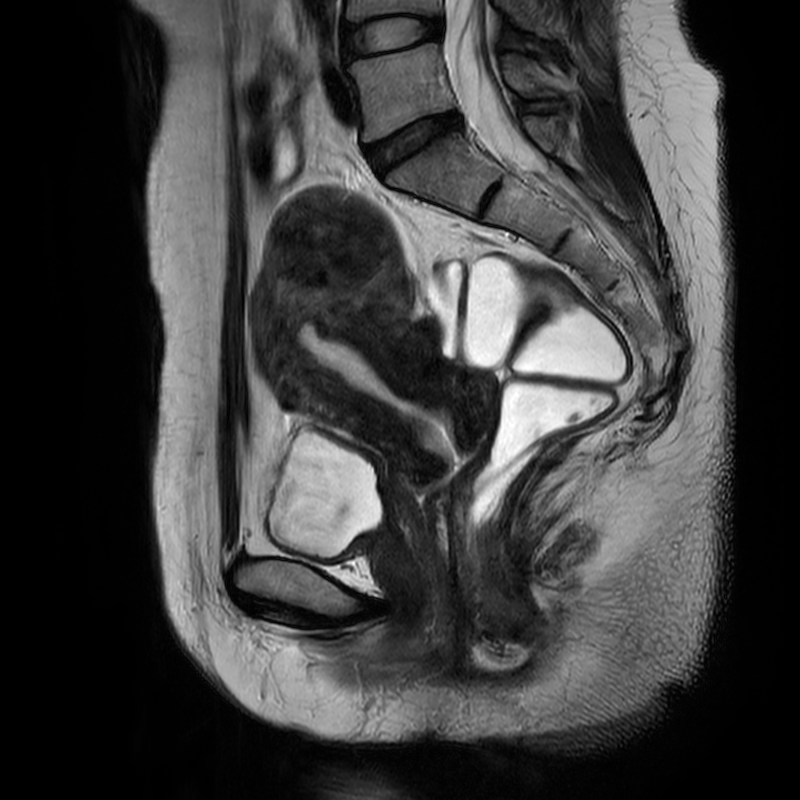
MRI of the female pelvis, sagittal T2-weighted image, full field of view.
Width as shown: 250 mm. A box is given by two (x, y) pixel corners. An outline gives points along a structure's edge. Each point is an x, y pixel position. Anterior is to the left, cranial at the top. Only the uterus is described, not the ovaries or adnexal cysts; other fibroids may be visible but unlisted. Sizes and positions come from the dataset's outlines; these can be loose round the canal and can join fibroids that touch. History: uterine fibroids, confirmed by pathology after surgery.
Level: along the endocervical canal and up the endometrial canal. Anteverted uterus. Size of the uterus in this plane: 100 x 70 mm, leiomyomas included. At least two leiomyomas are seen. Leiomyoma 1 at (330, 242): 38 x 34 mm, intramural/subserosal, at the posterior fundus. Leiomyoma 2 at (287, 394): 12 x 9 mm, intramural/subserosal, in the anterior uterine body, T2 isointense to the myometrium. Leiomyoma 1 lies 10 mm from the endometrium. The endometrium is about 8 mm thick on this image.